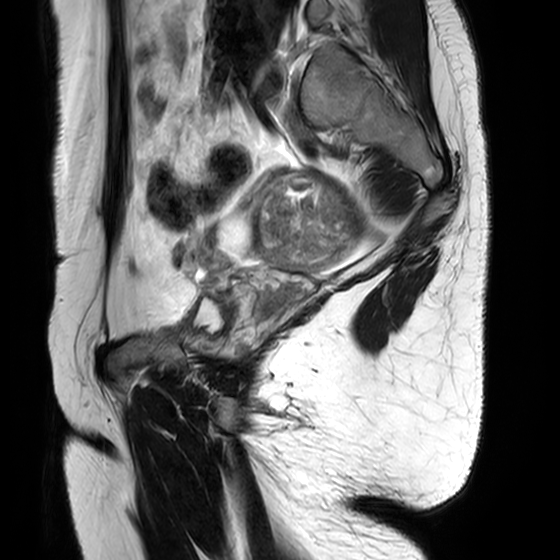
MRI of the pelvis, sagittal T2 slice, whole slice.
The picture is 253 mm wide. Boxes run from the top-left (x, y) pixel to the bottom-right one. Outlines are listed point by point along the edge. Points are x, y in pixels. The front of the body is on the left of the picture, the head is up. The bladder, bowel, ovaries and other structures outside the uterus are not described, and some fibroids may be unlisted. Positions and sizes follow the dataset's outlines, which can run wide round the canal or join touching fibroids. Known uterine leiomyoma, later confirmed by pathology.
Level: through the lateral part of the uterus, away from the endometrium. There is a 4.2 x 4.1 cm fibroid. It is larger on neighboring slices. It is T2 isointense to the myometrium.